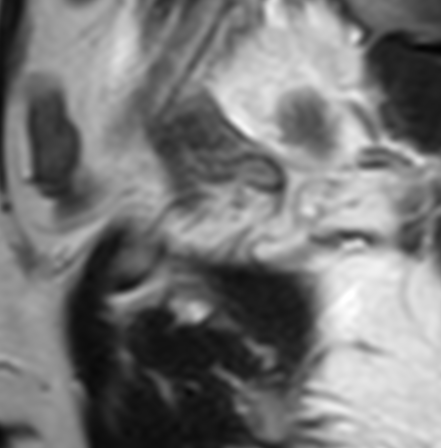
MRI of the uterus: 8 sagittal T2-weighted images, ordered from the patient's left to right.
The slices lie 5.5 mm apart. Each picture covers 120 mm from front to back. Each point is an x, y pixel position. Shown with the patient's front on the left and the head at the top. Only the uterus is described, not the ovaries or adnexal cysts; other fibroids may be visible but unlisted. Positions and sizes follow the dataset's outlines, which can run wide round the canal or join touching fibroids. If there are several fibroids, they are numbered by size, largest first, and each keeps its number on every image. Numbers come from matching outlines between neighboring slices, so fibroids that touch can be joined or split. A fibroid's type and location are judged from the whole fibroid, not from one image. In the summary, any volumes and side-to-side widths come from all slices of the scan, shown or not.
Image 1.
The plane lies through the left lateral part of the uterus.
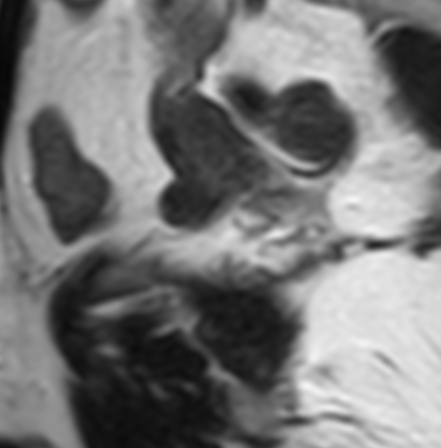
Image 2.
The slice passes through the left lateral part of the uterus. A leiomyoma at (184, 201) measures 17 x 13 mm. It is T2 hypointense to the myometrium.
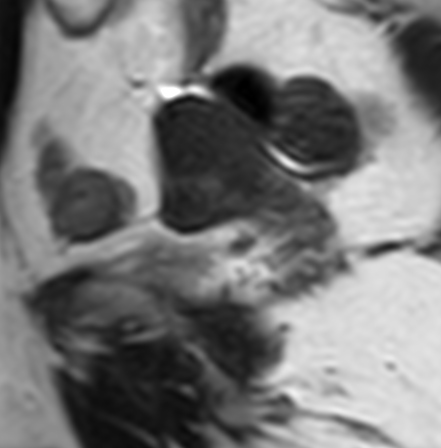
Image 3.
This image runs through the left lateral part of the uterus, away from the endometrium. A 13 x 10 mm leiomyoma is seen at (181, 201).
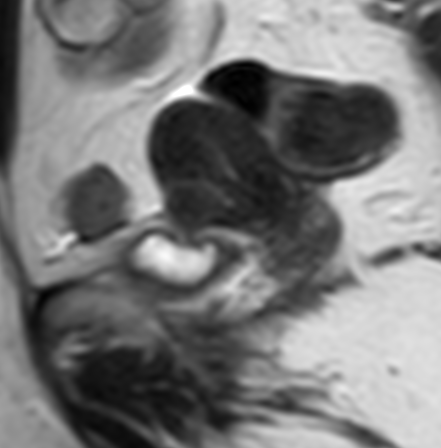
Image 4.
The slice passes through the uterine canal. A 12 x 10 mm leiomyoma is seen at (187, 203).
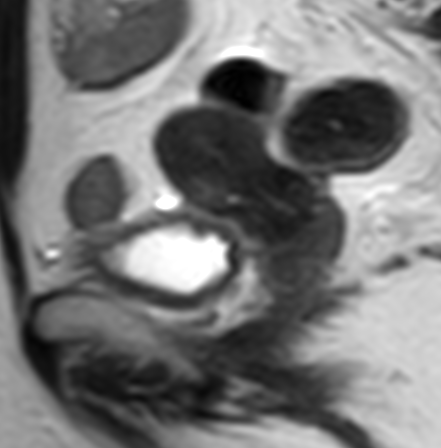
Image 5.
This image runs through the uterine canal.
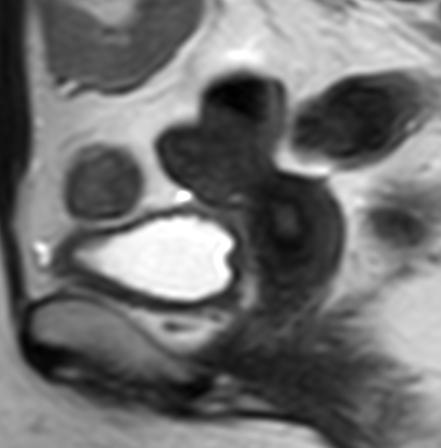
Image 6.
This image runs through the uterine canal.
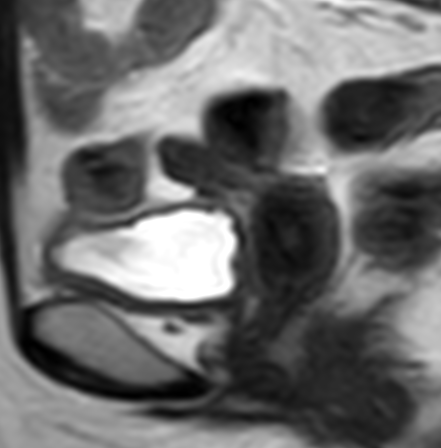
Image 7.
Level: through the uterine canal.
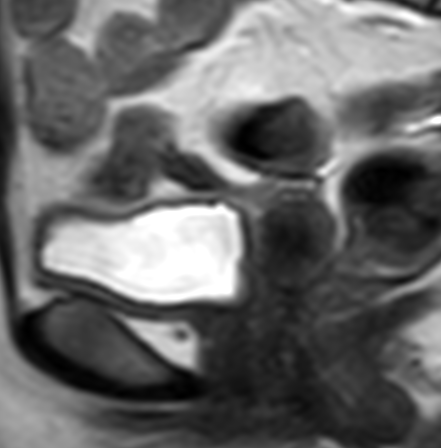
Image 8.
Level: through the right lateral part of the uterus, away from the endometrium.
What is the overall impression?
- A single leiomyoma is recorded.
- The leiomyoma (image 2): 17 x 13 mm, T2 hypointense to the myometrium.